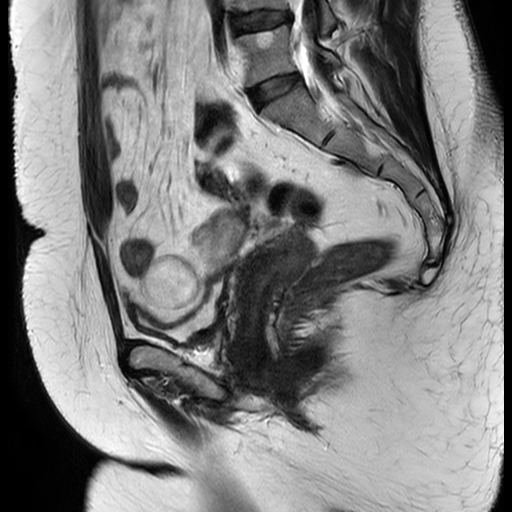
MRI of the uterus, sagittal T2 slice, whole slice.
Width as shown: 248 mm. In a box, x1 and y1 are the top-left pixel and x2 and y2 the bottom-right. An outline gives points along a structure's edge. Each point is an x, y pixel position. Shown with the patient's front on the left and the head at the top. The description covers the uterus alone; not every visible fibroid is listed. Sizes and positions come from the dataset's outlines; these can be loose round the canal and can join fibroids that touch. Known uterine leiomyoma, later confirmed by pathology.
Level: through the lateral part of the uterus, away from the endometrium.
[{"name": "whole uterus", "at": "outline 201,164 207,164 221,171 230,185 239,192 237,197 224,199 202,188 196,179 196,170"}]